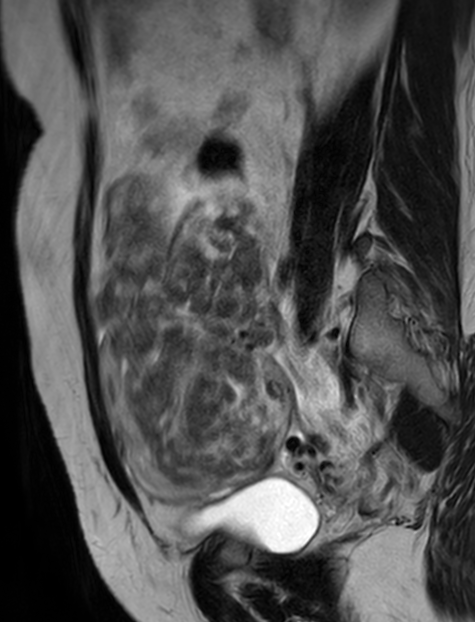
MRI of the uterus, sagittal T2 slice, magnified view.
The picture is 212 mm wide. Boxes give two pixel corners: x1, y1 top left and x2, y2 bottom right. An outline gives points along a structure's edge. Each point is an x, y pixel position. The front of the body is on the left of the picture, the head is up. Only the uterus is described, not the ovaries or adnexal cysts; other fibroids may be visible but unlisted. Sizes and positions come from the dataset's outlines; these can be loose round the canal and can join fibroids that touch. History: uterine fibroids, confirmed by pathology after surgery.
Level: through fibroid tissue at the edge of the uterus. A 14.9 x 9.0 cm leiomyoma is seen. It is heterogeneous on T2, with areas of lower and higher signal.